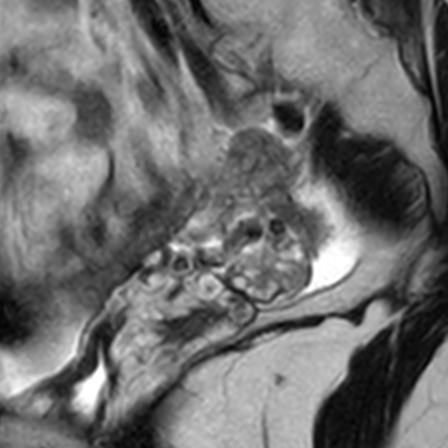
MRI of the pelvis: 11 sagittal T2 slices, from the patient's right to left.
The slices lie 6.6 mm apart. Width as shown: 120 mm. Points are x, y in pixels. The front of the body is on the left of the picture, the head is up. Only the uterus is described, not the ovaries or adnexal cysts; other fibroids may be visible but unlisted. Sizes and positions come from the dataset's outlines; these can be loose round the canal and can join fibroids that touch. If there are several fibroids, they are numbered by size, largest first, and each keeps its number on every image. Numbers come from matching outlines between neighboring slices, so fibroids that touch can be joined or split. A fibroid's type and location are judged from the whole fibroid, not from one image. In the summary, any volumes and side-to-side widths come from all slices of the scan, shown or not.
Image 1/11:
This image runs through the right lateral part of the uterus, away from the endometrium.
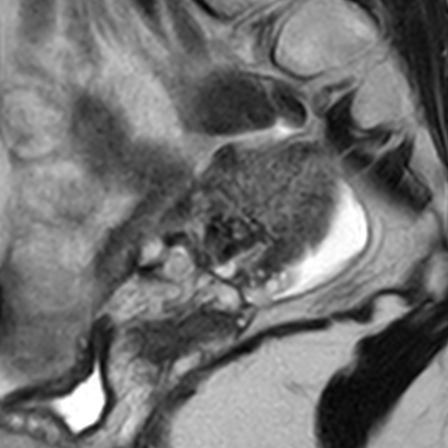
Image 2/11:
Level: through the right lateral part of the uterus.
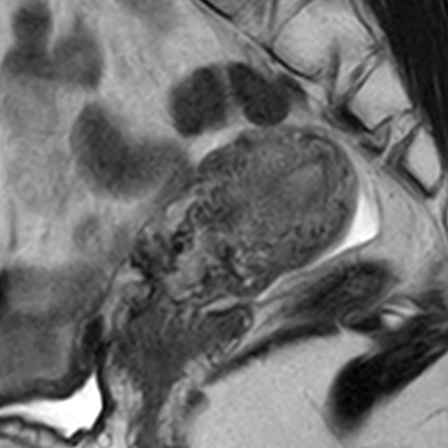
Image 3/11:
The plane lies through the edge of the endometrial canal.
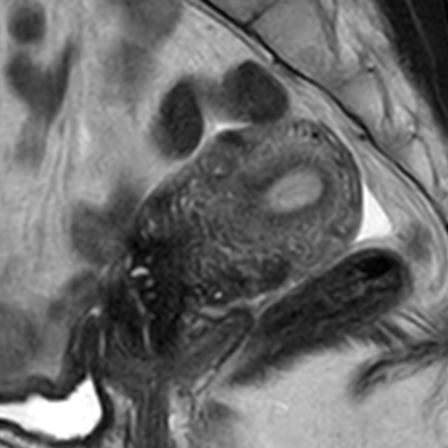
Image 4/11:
Level: along the endocervical canal and up the endometrial canal. At least one fibroid is seen. Fibroid 2 at (225, 152): 13 x 10 mm, intramural, in the anterior body, T2 isointense to the myometrium.
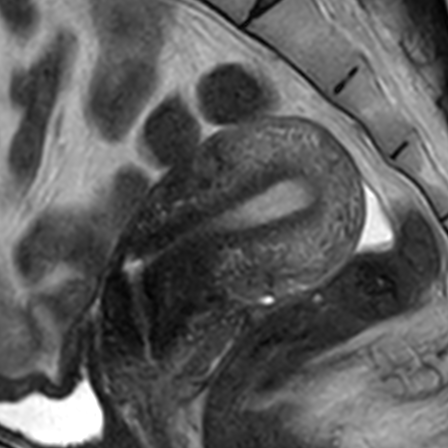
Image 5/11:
Level: along the endocervical canal and up the endometrial canal. One fibroid is recorded on this image. Fibroid 2 at (222, 162): 16 x 12 mm, intramural, in the anterior body, T2 isointense to the myometrium.
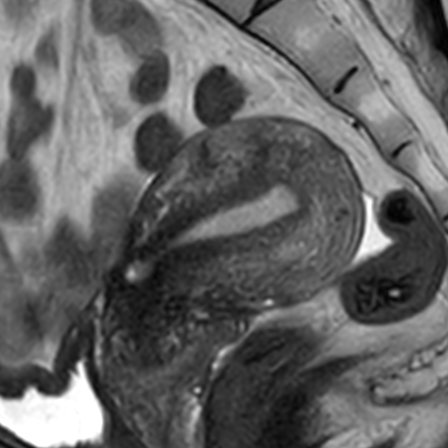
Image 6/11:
Level: through the endometrial canal.
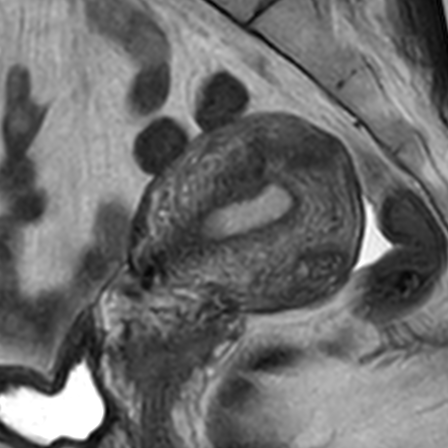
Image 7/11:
This image runs through the body of the uterus and its endometrium. One fibroid is recorded on this image. Fibroid 1 at (314, 275): 22 x 12 mm, intramural/subserosal, high in the posterior body, near the fundus. Endometrial thickness is about 7 mm here.
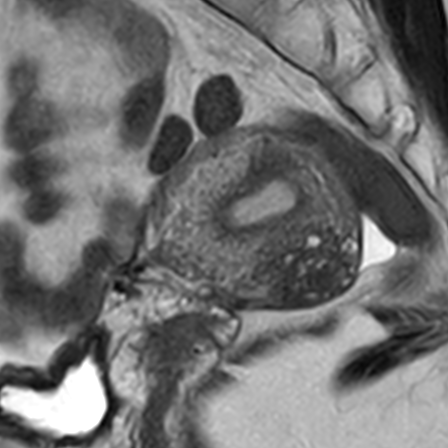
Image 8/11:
The slice passes through the body of the uterus and its endometrium. At least one fibroid is seen. Fibroid 1 at (307, 267): 27 x 21 mm, intramural/subserosal, high in the posterior body, near the fundus.
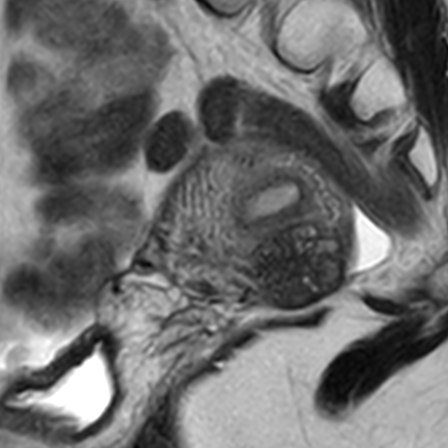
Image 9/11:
The slice passes through the endometrial canal. At least one fibroid is seen. Fibroid 1 at (304, 262): 25 x 22 mm, intramural/subserosal, high in the posterior body, near the fundus.
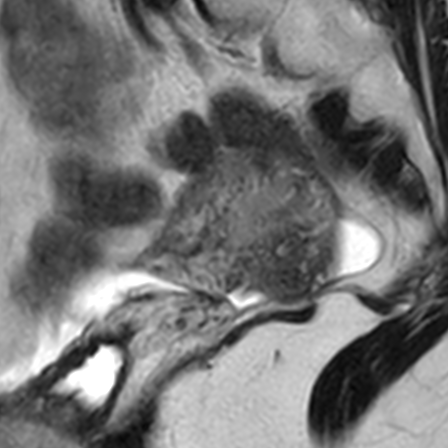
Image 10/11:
Level: through the left lateral part of the uterus. One fibroid is recorded on this image. Fibroid 1 at (289, 265): 23 x 19 mm, intramural/subserosal, high in the posterior body, near the fundus.
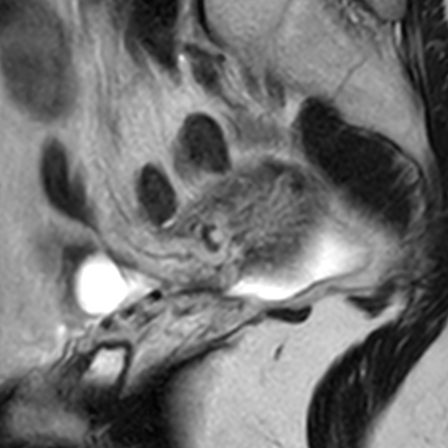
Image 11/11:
Level: through the left lateral part of the uterus.
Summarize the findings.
The uterus is retroverted. Uterine size with any fibroids: about 84 x 53 x 73 mm, 140 mL. There are at least two fibroids. Fibroid 1, the largest (image 8): 27 x 21 x 26 mm, intramural/subserosal, high in the posterior body, near the fundus. Fibroid 2 (image 5): 16 x 12 mm, intramural, in the anterior uterine body, T2 isointense to the myometrium. Total fibroid volume is about 11 mL.